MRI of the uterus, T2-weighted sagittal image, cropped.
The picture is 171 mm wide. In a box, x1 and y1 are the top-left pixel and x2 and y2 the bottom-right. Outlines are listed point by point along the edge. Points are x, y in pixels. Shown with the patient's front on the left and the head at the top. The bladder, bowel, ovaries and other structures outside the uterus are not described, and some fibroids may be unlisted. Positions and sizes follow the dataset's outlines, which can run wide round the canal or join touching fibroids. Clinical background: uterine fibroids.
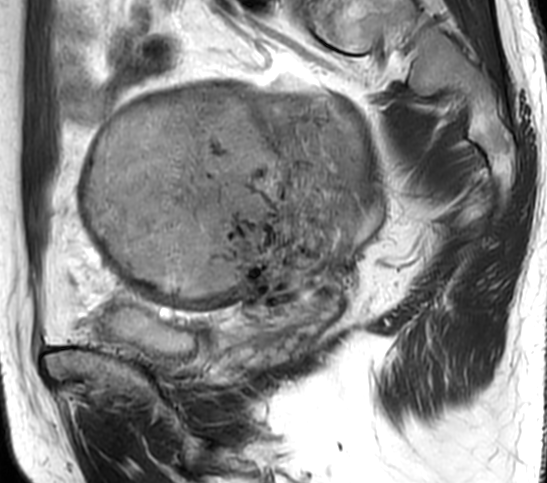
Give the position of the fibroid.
Box x1=86 y1=92 x2=278 y2=297.
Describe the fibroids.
There is a 6.6 x 6.0 cm intramural/subserosal fibroid. It bulges the serosal contour.
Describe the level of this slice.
This image runs through the lateral part of the uterus, away from the endometrium.